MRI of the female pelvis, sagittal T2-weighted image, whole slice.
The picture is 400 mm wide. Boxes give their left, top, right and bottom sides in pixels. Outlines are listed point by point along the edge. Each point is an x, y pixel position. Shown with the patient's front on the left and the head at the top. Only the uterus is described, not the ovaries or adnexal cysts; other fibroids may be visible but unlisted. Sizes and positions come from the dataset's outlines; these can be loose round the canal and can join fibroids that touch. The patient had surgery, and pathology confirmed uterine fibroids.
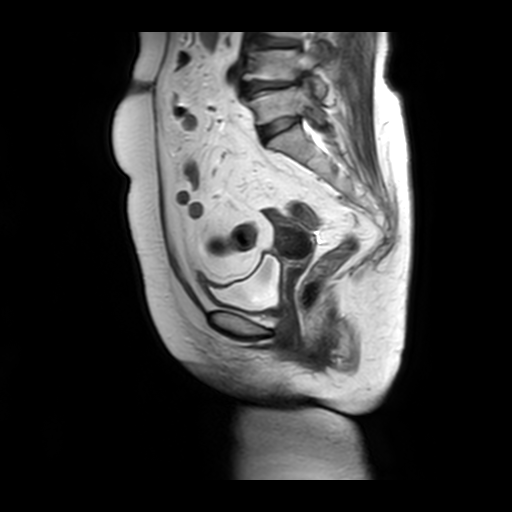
Level: through the lateral part of the uterus, away from the endometrium. There is a 30 x 23 mm intramural/subserosal leiomyoma. It lies mostly within the myometrium and has a subserosal part. It is T2 hypointense to the myometrium.
The whole uterus occupies box left=260, top=208, right=313, bottom=259.
The leiomyoma is seen at box left=277, top=228, right=309, bottom=258.